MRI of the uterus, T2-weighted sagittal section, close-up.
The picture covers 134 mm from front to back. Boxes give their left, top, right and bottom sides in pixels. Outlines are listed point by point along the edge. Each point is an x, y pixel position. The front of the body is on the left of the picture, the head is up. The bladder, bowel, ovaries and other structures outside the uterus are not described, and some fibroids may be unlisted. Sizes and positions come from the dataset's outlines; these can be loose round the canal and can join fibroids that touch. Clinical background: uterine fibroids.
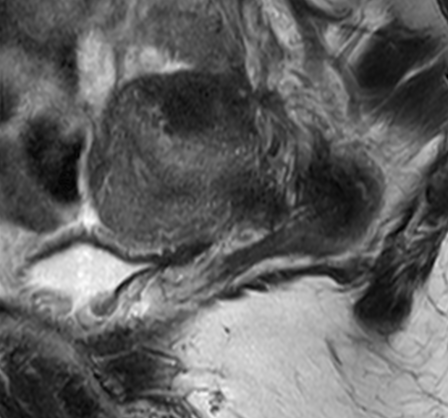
Findings: Level: through the myometrium, at the margin of the endometrial canal. An intramural fibroid in the posterior body just above the isthmus at (201, 112) measures 28 x 19 mm. It is hypointense to the myometrium on T2.
Impression: Intramural uterine fibroid, 28 x 19 mm in this plane.